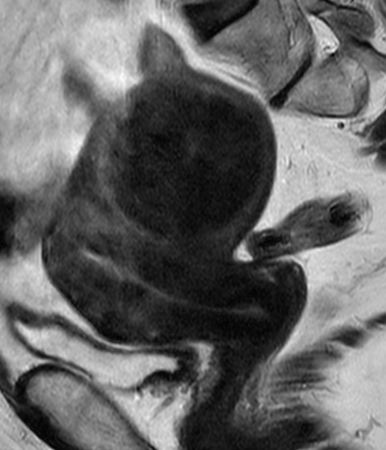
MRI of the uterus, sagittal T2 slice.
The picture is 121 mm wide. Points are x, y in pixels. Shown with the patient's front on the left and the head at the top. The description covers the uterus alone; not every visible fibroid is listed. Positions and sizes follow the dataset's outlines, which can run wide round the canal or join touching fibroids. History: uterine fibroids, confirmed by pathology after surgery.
Findings: Level: through the endometrial and endocervical canals. The uterus lies anteverted. At least two fibroids are seen. Fibroid 1 at (181, 159): 5.2 x 5.0 cm, intramural/subserosal, in the posterior body, heterogeneous T2 signal. Fibroid 2 at (120, 321): 1.3 x 0.6 cm, low in the anterior body, near the isthmus, T2 isointense to the myometrium. Endometrial thickness is about 4 mm here.
Impression: Uterine fibroids; the largest on this image measures 5.2 x 5.0 cm.